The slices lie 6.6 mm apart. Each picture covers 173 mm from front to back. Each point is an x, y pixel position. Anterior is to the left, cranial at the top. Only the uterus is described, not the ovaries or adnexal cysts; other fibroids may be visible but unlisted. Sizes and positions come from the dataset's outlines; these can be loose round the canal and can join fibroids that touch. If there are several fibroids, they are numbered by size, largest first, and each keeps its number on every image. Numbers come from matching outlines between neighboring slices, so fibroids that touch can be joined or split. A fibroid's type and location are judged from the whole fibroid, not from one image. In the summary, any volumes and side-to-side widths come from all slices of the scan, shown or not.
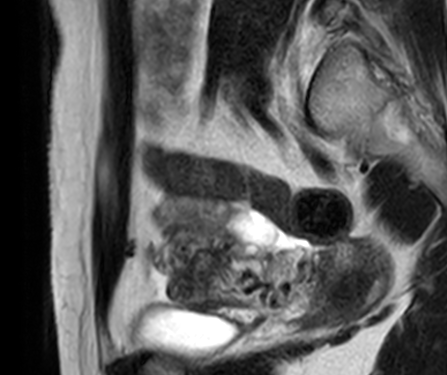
MRI of the pelvis: 12 sagittal T2-weighted images, ordered from the patient's left to right.
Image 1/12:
Level: through the left lateral part of the uterus.
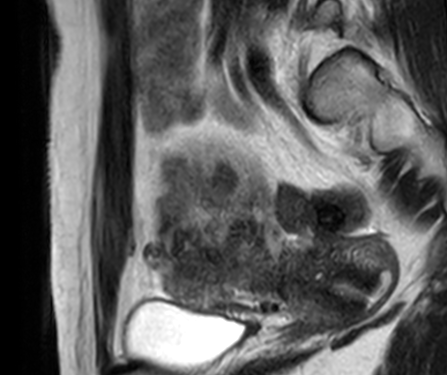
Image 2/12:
This image runs through the endocervical canal, with the endometrium out of plane.
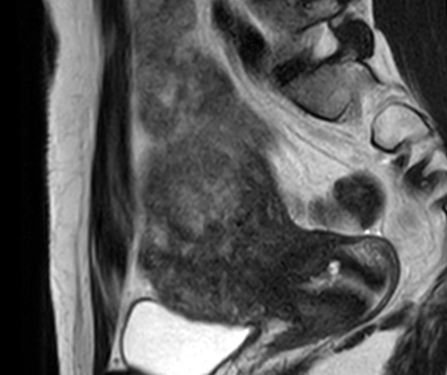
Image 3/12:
The plane lies through the endocervical canal, with the endometrium out of plane. There is a nabothian cyst of 5 mm.
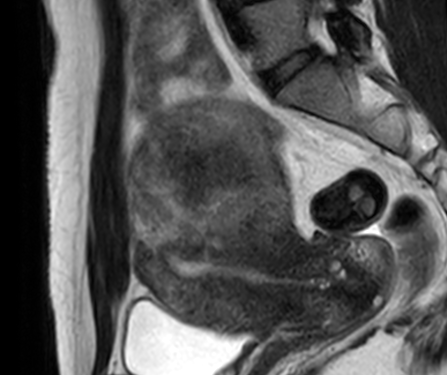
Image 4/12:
The slice passes through the body of the uterus and its endometrium. There is a 3.3 x 2.2 cm fibroid in the posterior body and fundus. It is hypointense to the myometrium on T2. There are nabothian cysts, up to 5 mm.
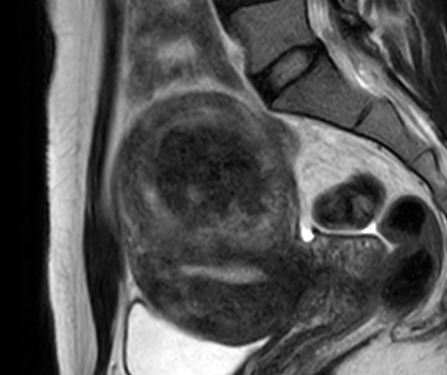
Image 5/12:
The slice passes through the endometrial canal. There is a 5.8 x 5.0 cm transmural (submucosal/subserosal) fibroid in the posterior body and fundus. Endometrial thickness is about 6 mm here.
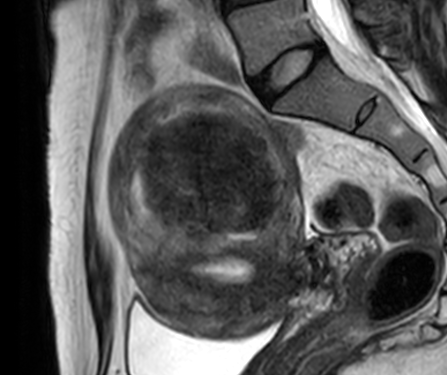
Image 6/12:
The plane lies through the endometrial canal. There is a 6.0 x 5.2 cm transmural (submucosal/subserosal) fibroid in the posterior body and fundus. It is hypointense to the myometrium on T2.
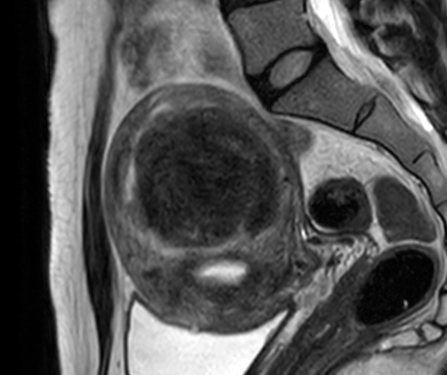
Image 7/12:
The plane lies through the endometrial canal. A transmural (submucosal/subserosal) fibroid in the posterior body and fundus measures 6.3 x 6.1 cm. On T2 it is hypointense relative to the myometrium.
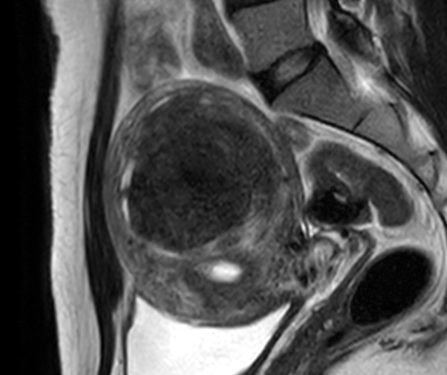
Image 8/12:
This image runs through the endometrial canal. A transmural (submucosal/subserosal) fibroid in the posterior body and fundus measures 6.5 x 6.3 cm. It is hypointense to the myometrium on T2.
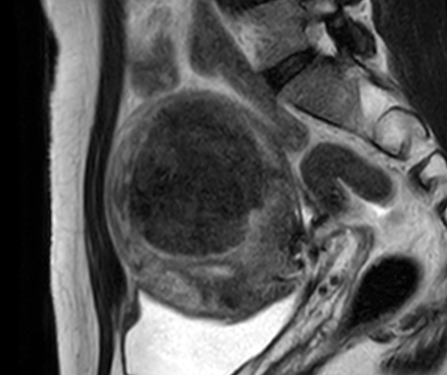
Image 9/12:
The slice passes through the endometrial canal. There is a 6.2 x 6.0 cm transmural (submucosal/subserosal) fibroid in the posterior body and fundus. On T2 it is hypointense relative to the myometrium.
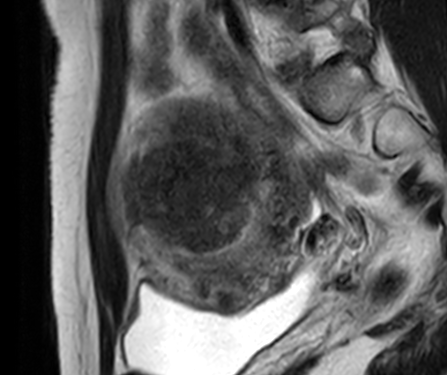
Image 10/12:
The plane lies through the right lateral part of the uterus. A 5.3 x 4.6 cm transmural (submucosal/subserosal) fibroid is seen in the posterior body and fundus. On T2 it is hypointense relative to the myometrium.
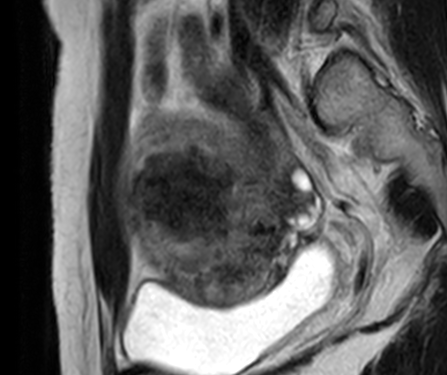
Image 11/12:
This image runs through the right lateral part of the uterus. A 4.0 x 3.9 cm transmural (submucosal/subserosal) fibroid is seen in the posterior body and fundus. It is hypointense to the myometrium on T2.
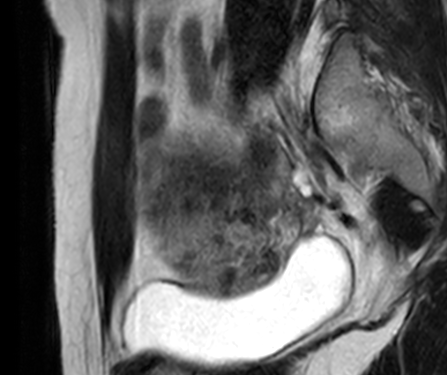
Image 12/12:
The plane lies through the right lateral part of the uterus. A fibroid in the posterior body and fundus measures 3.2 x 2.7 cm. It is T2 hypointense to the myometrium.
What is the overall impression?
The uterus is anteverted. One fibroid is recorded. The fibroid (image 8): 6.5 x 6.3 cm, transmural (submucosal/subserosal), in the posterior body and fundus, T2 hypointense to the myometrium. Nabothian cysts are present, up to 5 mm.